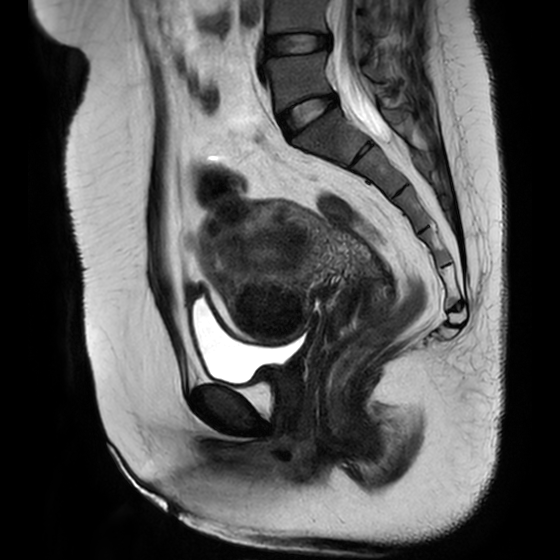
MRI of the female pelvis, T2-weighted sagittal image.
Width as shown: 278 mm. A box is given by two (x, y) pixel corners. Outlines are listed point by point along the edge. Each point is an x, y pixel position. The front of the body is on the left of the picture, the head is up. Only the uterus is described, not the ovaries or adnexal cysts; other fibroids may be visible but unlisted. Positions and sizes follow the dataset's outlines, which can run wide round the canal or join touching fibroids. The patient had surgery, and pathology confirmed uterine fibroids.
Level: through the endometrial and endocervical canals. Anteverted uterus. Six leiomyomas are recorded on this image. Leiomyoma 1 at (271, 312): 40 x 32 mm, intramural/subserosal, high in the anterior body, near the fundus, T2 hypointense to the myometrium. Leiomyoma 2 at (232, 210): 18 x 14 mm, intramural/subserosal, at the posterior fundus, T2 hypointense to the myometrium. Leiomyoma 3 at (295, 230): 13 x 12 mm, in the posterior uterine body. Leiomyoma 4 at (280, 213): 10 x 9 mm, intramural, in the posterior uterine body. Leiomyoma 5 at (214, 229): 8 x 7 mm, intramural, at the posterior fundus. Leiomyoma 6 at (236, 241): 8 x 6 mm, at the posterior fundus.